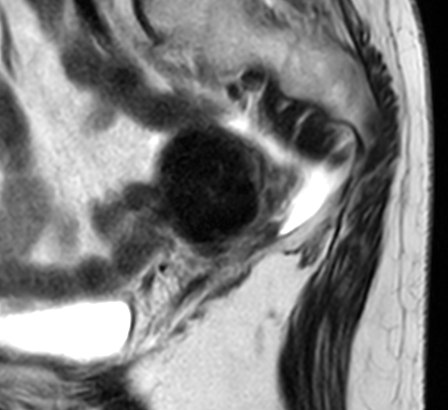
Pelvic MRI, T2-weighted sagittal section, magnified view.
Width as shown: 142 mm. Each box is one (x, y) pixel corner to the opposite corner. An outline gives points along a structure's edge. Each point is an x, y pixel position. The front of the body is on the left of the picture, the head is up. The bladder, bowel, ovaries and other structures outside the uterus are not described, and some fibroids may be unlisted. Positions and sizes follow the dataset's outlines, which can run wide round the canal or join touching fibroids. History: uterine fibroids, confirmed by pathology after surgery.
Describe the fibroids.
There is a 39 x 30 mm myoma. It is hypointense to the myometrium on T2.
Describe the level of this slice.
Level: through the lateral part of the uterus, away from the endometrium.
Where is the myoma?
Box (158, 124) to (257, 243).